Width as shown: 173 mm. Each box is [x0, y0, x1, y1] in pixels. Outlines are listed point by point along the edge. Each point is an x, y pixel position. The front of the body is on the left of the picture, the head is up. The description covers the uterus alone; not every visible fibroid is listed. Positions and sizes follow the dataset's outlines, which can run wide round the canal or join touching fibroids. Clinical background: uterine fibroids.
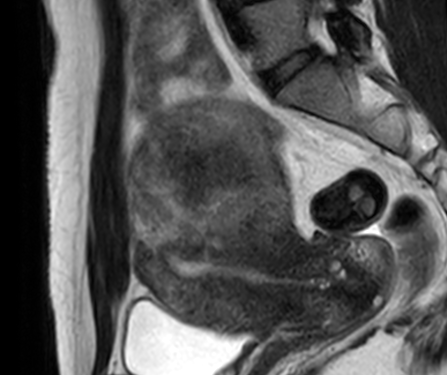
Pelvic MRI, T2-weighted sagittal section, close-up.
The slice passes through the endometrial canal. A leiomyoma in the posterior body just below the fundus measures 3.3 x 2.2 cm. This slice cuts it off-center. It is hypointense to the myometrium on T2. There are nabothian cysts, up to 5 mm.